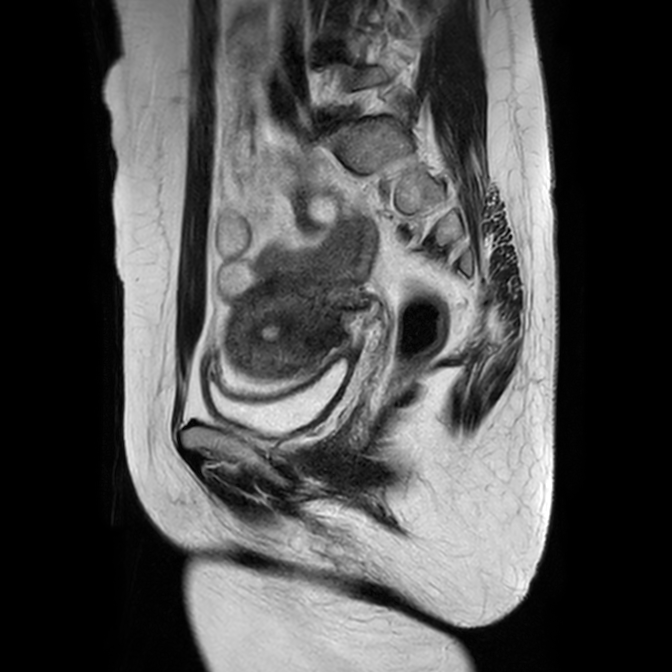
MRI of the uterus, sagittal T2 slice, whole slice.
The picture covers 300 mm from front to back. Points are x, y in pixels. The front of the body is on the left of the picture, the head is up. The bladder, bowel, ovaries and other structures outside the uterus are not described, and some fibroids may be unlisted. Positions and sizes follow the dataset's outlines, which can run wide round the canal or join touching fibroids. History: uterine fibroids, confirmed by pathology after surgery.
The plane lies through the body of the uterus and its endometrium.
[{"name": "myometrium", "at": "(315, 317)"}, {"name": "endometrial canal", "at": "(271, 333)"}]